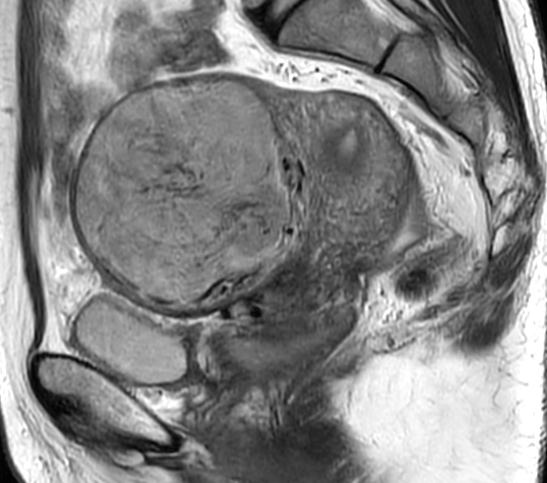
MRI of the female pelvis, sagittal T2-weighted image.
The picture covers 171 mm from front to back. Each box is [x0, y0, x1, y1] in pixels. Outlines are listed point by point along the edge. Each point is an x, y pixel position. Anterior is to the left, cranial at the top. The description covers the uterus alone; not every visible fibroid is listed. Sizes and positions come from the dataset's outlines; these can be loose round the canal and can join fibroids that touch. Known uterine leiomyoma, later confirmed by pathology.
Findings: The slice passes through the myometrium, at the margin of the endometrial canal. An intramural/subserosal fibroid in the anterior uterine body measures 74 x 70 mm.
Impression: Intramural/subserosal uterine fibroid, 74 x 70 mm in this plane.